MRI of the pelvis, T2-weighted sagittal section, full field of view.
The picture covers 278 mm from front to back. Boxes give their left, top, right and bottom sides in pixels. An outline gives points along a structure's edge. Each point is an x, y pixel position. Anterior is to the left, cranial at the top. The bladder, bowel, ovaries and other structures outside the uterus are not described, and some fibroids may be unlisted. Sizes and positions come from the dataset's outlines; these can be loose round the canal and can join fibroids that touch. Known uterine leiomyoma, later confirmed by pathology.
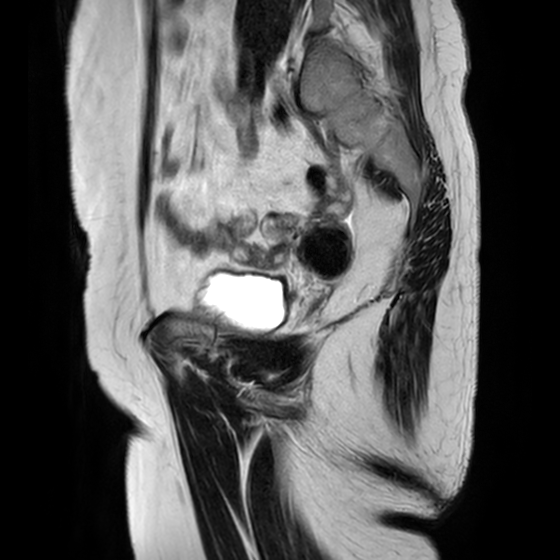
The plane lies through the lateral part of the uterus. There is a 27 x 24 mm intramural/subserosal fibroid. It is T2 hypointense to the myometrium.
Uterus: box left=296, top=222, right=354, bottom=279.
The fibroid lies at box left=304, top=227, right=347, bottom=276.